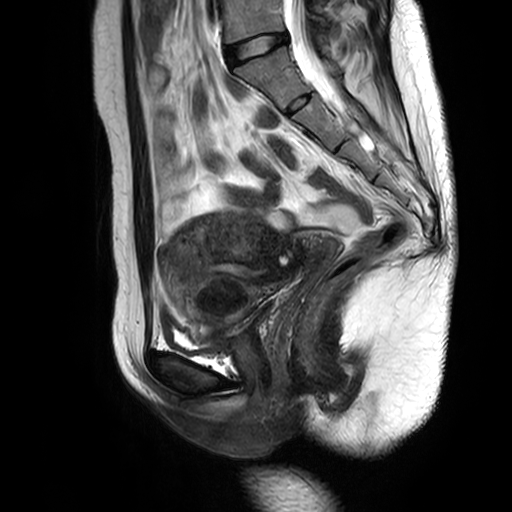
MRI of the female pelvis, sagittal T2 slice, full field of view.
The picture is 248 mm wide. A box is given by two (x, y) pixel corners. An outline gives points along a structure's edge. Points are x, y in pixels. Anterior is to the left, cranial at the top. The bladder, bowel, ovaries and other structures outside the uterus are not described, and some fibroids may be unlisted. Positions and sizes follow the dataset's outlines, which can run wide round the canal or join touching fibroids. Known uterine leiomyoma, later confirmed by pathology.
Level: through the endometrial canal. Two fibroids are recorded on this image. Fibroid 1 at (224, 296): 2.6 x 1.9 cm, in the anterior body, T2 hypointense to the myometrium. Fibroid 2 at (262, 240): 2.1 x 1.4 cm, intramural, at the posterior isthmus. A 6 mm nabothian cyst is seen.